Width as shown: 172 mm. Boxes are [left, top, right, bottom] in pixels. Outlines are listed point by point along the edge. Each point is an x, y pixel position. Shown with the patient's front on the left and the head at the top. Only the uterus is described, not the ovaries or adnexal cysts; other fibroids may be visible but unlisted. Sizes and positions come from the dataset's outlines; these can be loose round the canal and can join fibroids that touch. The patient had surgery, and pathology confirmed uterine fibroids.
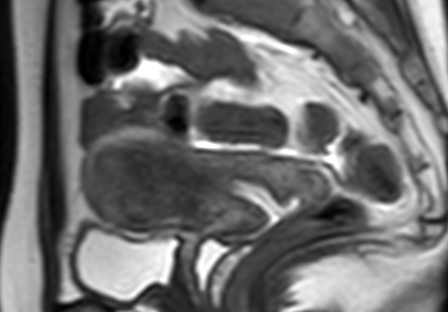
Pelvic MRI, T2-weighted sagittal section.
Level: through the endocervical canal, with the endometrium out of plane.
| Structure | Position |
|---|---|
| uterus with any fibroids | outline 126,128 142,128 193,150 262,152 293,164 303,177 283,213 252,232 124,226 93,207 83,193 81,169 101,140 |
| endocervical canal | outline 234,181 262,187 283,209 283,213 264,193 252,189 250,191 278,215 276,219 272,217 252,197 236,193 234,191 244,187 |